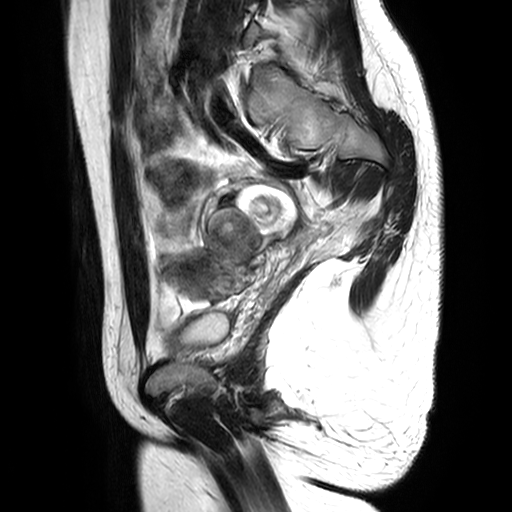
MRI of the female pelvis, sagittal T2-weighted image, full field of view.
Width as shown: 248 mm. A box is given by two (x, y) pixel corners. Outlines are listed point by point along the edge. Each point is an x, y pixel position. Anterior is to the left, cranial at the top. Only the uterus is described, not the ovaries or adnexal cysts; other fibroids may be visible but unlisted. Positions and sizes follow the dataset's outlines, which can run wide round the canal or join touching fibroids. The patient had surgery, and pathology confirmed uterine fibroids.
The slice passes through the lateral part of the uterus.
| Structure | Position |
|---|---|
| whole uterus | outline (196, 248) (213, 251) (232, 266) (236, 274) (232, 295) (212, 300) (191, 300) (167, 283) (162, 270) (164, 256) |